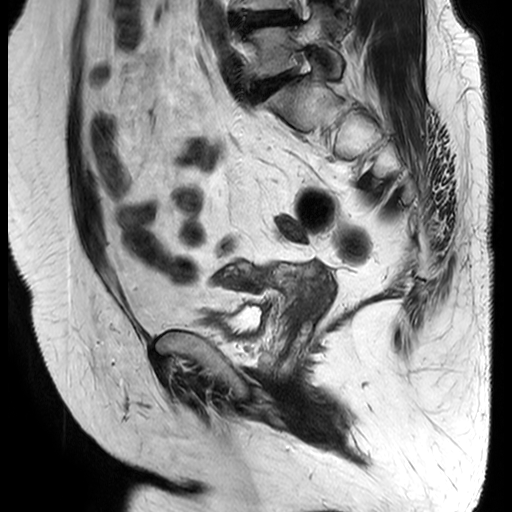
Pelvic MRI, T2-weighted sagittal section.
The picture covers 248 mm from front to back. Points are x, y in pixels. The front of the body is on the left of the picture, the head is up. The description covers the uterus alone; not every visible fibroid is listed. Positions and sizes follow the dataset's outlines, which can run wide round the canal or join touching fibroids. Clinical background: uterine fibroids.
The slice passes through the lateral part of the uterus.
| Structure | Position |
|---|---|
| cervical stroma | (309, 286) |